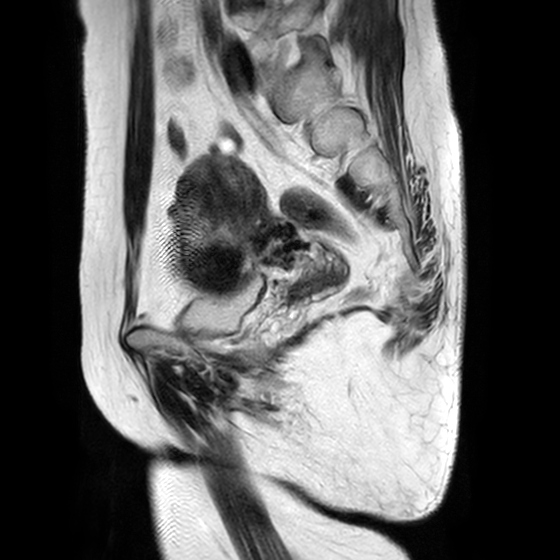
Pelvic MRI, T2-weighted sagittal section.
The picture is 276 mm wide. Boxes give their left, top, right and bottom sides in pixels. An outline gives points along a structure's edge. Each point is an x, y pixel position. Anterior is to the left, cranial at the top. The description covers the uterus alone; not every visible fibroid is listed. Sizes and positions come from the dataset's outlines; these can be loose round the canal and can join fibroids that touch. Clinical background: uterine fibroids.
The plane lies through the lateral part of the uterus, away from the endometrium. At least two leiomyomas are seen. Leiomyoma 1: 2.9 x 2.7 cm, T2 hypointense to the myometrium. Leiomyoma 2: 1.1 x 0.9 cm, intramural/subserosal.
[{"name": "uterus", "at": "box left=170, top=155, right=265, bottom=300"}, {"name": "leiomyoma 1", "at": "box left=188, top=244, right=243, bottom=292"}, {"name": "leiomyoma 2", "at": "box left=176, top=177, right=194, bottom=197"}]